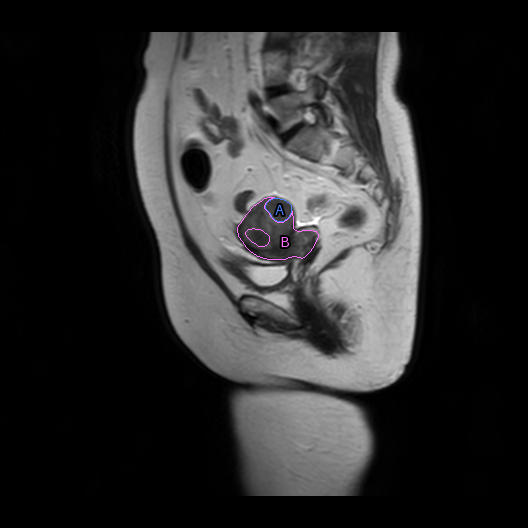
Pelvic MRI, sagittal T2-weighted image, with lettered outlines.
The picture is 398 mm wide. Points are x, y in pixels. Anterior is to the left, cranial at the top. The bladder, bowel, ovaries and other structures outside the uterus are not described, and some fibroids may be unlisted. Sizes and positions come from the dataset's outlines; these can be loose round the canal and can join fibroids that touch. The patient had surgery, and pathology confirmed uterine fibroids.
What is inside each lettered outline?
A: myoma 1
B: myometrium
The plane lies through the myometrium beside the endometrial canal. Two myomas are recorded on this image. Myoma 1 at (280, 210): 21 x 18 mm, intramural/subserosal, T2 isointense to the myometrium. Myoma 2 at (259, 237): 19 x 12 mm, intramural. Myoma 1 bulges the serosal contour.